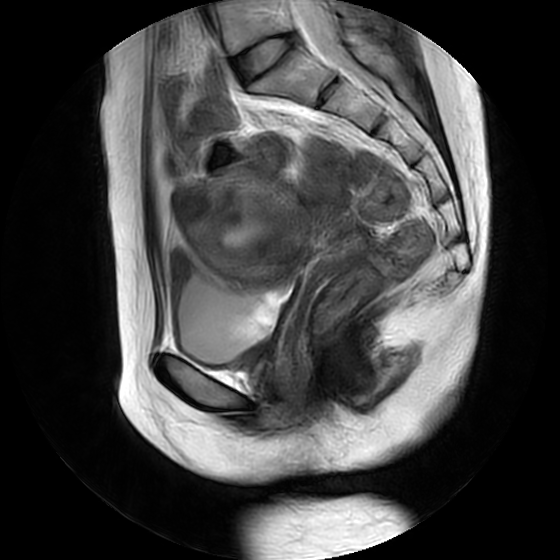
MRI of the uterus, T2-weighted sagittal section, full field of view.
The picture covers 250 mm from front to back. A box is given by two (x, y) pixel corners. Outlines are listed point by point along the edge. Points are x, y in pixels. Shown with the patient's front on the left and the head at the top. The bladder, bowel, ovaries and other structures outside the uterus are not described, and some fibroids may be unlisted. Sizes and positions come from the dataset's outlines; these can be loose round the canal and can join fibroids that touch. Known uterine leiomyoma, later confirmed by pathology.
Level: through the endometrial canal. This slice shows at least three myomas. Myoma 1: 2.0 x 1.7 cm, intramural/subserosal, at the posterior fundus, T2 hypointense to the myometrium. Myoma 2: 7 x 6 mm, high in the posterior body, near the fundus. Myoma 3: 8 x 4 mm, intramural, high in the posterior body, near the fundus. Myoma 1 lies mostly within the myometrium and has a subserosal part.
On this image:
- Uterus with any fibroids: outline (245, 166) (276, 177) (306, 200) (348, 212) (363, 238) (360, 252) (341, 266) (319, 256) (305, 258) (281, 275) (262, 279) (229, 276) (212, 267) (180, 228) (171, 207) (172, 191) (184, 182)
- Endometrium: outline (253, 224) (263, 227) (262, 231) (255, 237) (246, 243) (233, 247) (226, 247) (223, 244) (223, 237) (226, 233)
- Myoma 1: outline (186, 186) (204, 188) (213, 200) (209, 209) (192, 219) (180, 219) (171, 207) (172, 191) (177, 187)
- Myoma 2: box (227, 211)-(240, 223)
- Myoma 3: box (224, 190)-(232, 206)